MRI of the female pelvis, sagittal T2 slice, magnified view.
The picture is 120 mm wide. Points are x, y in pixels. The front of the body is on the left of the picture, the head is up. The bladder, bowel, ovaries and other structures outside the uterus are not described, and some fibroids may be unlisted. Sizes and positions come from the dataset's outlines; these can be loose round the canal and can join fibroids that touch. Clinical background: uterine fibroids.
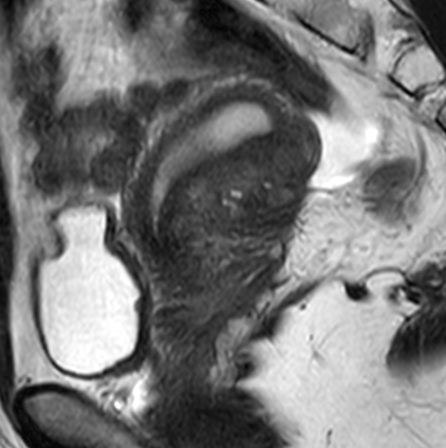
Level: through the endometrial canal. Endometrial thickness is about 9 mm here.
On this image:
- Cervical stroma: (204, 256)
- Endometrial canal: (231, 125)